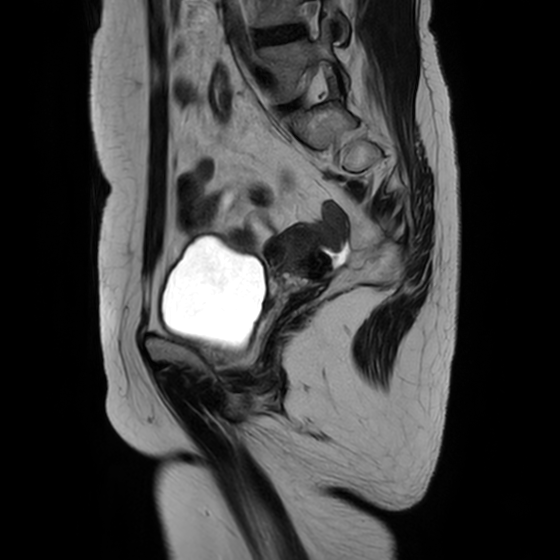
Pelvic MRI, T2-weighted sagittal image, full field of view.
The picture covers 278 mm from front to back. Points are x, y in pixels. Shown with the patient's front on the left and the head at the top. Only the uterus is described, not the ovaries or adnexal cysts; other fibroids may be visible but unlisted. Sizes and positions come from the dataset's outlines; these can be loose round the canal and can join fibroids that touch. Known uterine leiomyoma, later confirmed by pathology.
Level: through the lateral part of the uterus. An intramural/subserosal myoma at (273, 249) measures 1.6 x 1.1 cm. It lies mostly within the myometrium and has a subserosal part.